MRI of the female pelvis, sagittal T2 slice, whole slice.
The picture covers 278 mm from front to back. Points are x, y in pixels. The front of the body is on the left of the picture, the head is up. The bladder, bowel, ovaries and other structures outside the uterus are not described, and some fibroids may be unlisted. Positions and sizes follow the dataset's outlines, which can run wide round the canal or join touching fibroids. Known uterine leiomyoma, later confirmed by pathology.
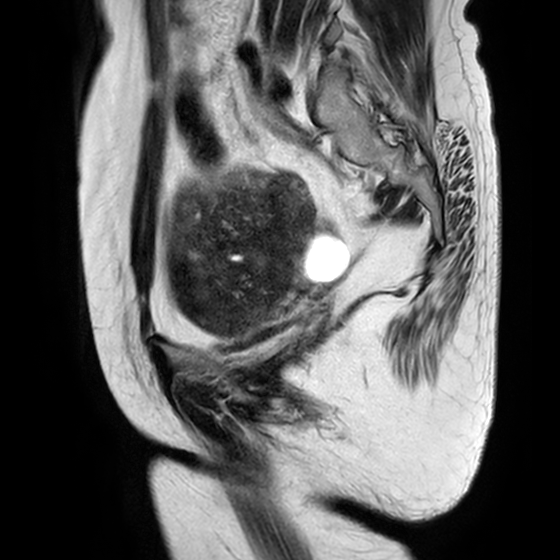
The plane lies through the lateral part of the uterus, away from the endometrium. Five leiomyomas are recorded on this image. Leiomyoma 1 at (237, 265): 39 x 19 mm, T2 isointense to the myometrium. Leiomyoma 2 at (291, 199): 29 x 22 mm, intramural/subserosal, heterogeneous T2 signal. Leiomyoma 3 at (206, 307): 30 x 18 mm, intramural/subserosal. Leiomyoma 4 at (180, 270): 17 x 13 mm, T2 hypointense to the myometrium. Leiomyoma 5 at (188, 214): 15 x 12 mm, intramural.